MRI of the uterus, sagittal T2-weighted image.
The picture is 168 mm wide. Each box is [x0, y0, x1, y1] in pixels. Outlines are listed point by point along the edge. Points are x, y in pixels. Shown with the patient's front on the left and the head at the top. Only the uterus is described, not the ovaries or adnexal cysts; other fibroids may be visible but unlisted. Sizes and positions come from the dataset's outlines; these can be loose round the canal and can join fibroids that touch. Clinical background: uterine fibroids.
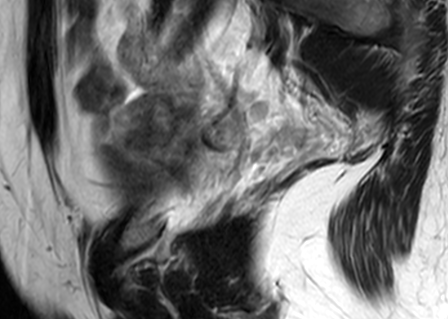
This image runs through the lateral part of the uterus, away from the endometrium.
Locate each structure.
The whole uterus occupies outline 167,93 198,98 201,156 194,183 190,191 152,201 120,199 97,161 94,127 142,96.